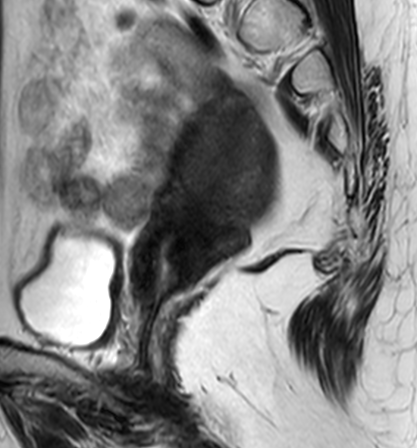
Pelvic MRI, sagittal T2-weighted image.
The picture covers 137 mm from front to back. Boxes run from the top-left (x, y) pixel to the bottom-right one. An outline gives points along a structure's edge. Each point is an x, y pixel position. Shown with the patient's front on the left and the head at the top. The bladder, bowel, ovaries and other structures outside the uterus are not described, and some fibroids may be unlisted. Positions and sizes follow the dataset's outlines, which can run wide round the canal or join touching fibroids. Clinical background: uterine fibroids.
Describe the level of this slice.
The slice passes through the endocervical canal, with the endometrium out of plane.
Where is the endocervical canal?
Box (156, 236) to (177, 294).